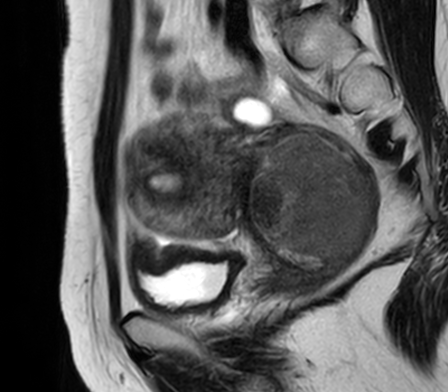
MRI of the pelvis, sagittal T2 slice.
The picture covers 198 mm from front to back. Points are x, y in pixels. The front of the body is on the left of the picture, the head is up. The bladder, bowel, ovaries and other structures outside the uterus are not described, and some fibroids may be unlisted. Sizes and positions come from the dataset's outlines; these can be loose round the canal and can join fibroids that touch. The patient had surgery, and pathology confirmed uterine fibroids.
Findings: Level: through the endometrial canal. A fibroid in the posterior uterine body measures 68 x 59 mm.
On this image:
- Myometrium: (217, 164)
- Endometrial canal: (171, 184)
- Fibroid: (314, 200)
Impression: Uterine fibroid, 68 x 59 mm in this plane.